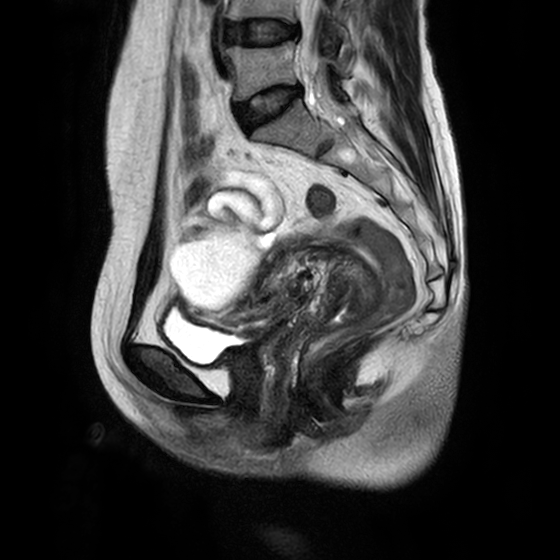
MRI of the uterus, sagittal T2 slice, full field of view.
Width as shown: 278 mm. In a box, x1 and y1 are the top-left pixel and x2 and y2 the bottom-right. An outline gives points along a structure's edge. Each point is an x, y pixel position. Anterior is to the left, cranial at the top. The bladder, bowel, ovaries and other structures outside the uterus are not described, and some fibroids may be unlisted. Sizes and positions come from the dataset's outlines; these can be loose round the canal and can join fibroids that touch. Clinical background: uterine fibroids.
Level: through the cervix.
Cervix: outline 334,243 344,243 356,251 379,277 374,306 354,319 332,320 328,316 315,316.
Endocervical canal: outline 350,285 352,287 352,294 345,317 341,320 332,320 331,317 341,308 342,296.